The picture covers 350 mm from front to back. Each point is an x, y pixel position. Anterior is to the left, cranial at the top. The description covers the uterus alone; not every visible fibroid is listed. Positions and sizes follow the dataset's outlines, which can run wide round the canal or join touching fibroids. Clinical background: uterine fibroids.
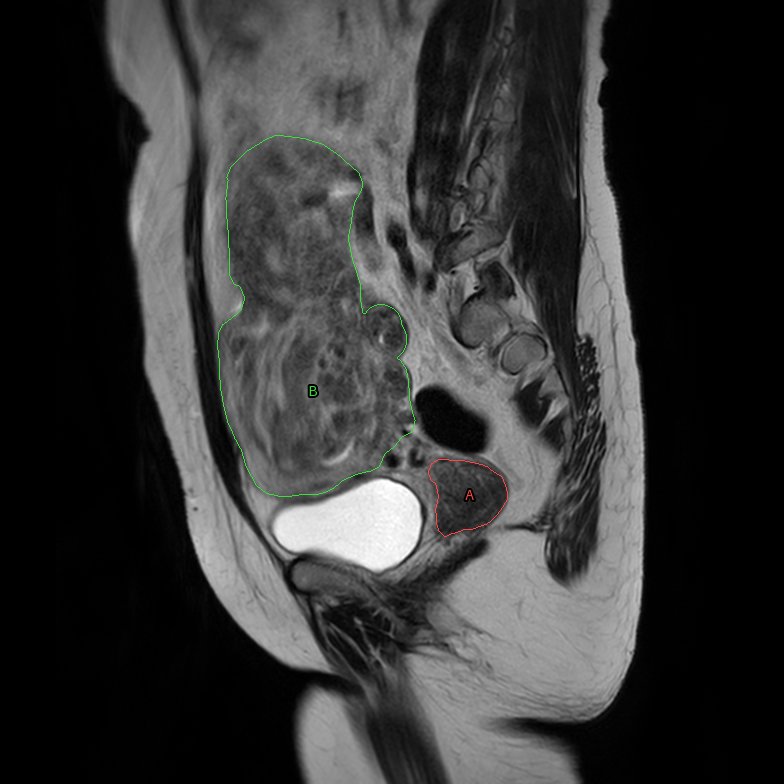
MRI of the uterus, sagittal T2 slice, with lettered outlines.
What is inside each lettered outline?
A: myometrium
B: fibroid
Level: through the lateral part of the uterus, away from the endometrium. A fibroid measures 162 x 86 mm. It is heterogeneous on T2, with areas of lower and higher signal.